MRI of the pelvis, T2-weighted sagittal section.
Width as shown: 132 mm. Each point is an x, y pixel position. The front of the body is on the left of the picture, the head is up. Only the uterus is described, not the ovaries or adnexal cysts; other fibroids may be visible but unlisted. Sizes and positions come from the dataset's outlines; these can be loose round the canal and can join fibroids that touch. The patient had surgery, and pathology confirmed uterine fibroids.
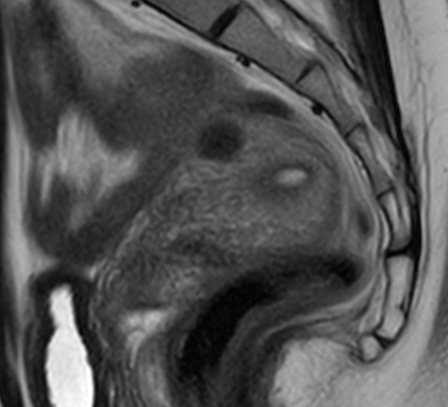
Level: through the myometrium, at the margin of the endometrial canal. A 16 x 15 mm intramural/subserosal fibroid is seen in the anterior uterine body. It is hypointense to the myometrium on T2.
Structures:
- Myometrium: (211, 221)
- Endometrial canal: (292, 175)
- Fibroid: (216, 135)